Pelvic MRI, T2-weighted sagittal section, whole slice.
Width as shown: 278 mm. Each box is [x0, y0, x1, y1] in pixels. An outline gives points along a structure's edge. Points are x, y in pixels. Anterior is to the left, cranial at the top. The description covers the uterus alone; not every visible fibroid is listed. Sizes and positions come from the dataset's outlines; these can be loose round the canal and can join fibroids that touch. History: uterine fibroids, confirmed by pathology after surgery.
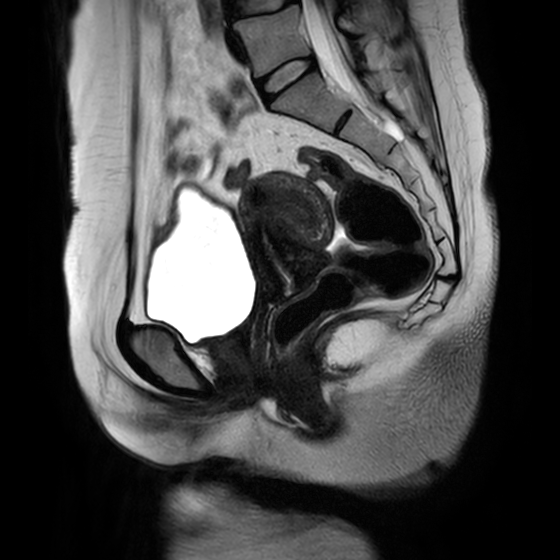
The slice passes through the endometrial and endocervical canals. Size of the uterus in this plane: 64 x 49 mm, fibroids included. A fibroid measures 10 x 8 mm. It is larger on neighboring slices.
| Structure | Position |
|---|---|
| uterus with any fibroids | box [237, 170, 333, 298] |
| endometrial and endocervical canal | outline 263,228 267,241 271,244 271,248 276,252 282,264 293,275 294,286 298,292 290,294 286,297 284,296 285,284 267,254 266,246 263,240 |
| fibroid | box [252, 188, 265, 206] |